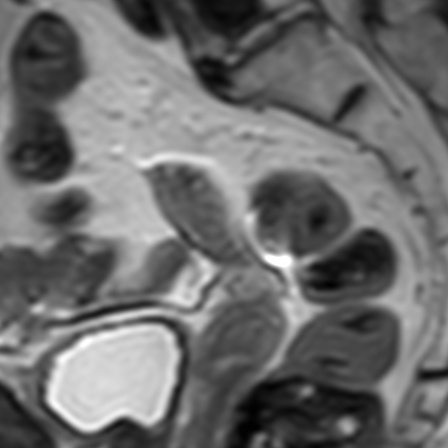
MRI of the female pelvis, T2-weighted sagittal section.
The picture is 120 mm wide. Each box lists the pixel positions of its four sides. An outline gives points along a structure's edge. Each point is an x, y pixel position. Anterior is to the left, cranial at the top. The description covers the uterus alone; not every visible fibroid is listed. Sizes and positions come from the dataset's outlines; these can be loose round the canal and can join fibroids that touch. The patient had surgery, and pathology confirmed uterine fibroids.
The slice passes through the lateral part of the uterus, away from the endometrium.
Uterus (part 1): outline (159, 161) (201, 164) (215, 176) (226, 223) (257, 260) (254, 263) (215, 254) (190, 243) (159, 212) (147, 170).
The uterus (part 2) occupies outline (260, 299) (271, 299) (277, 311) (277, 333) (271, 344) (263, 353) (212, 359) (212, 336) (221, 316) (235, 305).